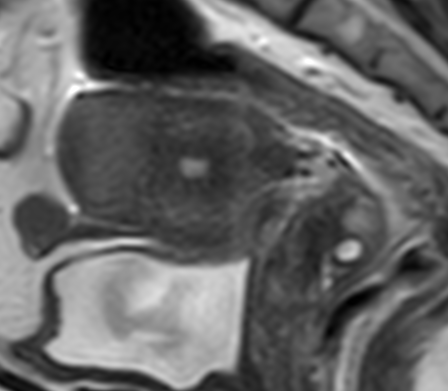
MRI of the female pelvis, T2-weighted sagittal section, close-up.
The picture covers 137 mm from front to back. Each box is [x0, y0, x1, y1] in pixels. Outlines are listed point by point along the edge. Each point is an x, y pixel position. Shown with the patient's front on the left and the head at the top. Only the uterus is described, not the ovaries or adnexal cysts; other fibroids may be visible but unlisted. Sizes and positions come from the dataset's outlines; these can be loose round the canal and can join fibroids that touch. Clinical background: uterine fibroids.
Findings: Level: through the endometrial and endocervical canals. The uterus is anteverted. In this plane the uterus measures 10.7 x 5.0 cm, myomas included. An intramural/subserosal myoma at the fundus measures 3.6 x 2.6 cm. It bulges the serosal contour. A 9 mm nabothian cyst is seen.
Impression: Intramural/subserosal uterine myoma, 3.6 x 2.6 cm in this plane.